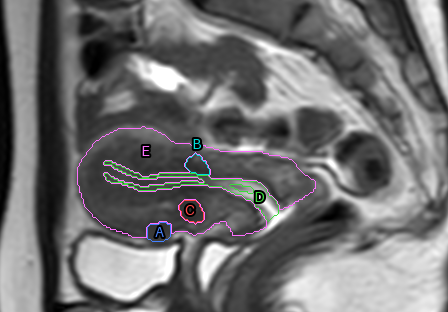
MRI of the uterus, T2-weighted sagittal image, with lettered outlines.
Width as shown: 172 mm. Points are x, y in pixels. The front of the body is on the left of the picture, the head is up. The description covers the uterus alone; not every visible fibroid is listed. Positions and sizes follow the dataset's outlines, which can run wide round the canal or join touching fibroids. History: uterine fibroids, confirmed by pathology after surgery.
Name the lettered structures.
A: fibroid 2
B: fibroid 3
C: fibroid 1
D: endometrial and endocervical canal
E: myometrium and cervical stroma
The plane lies along the endocervical canal and up the endometrial canal. Anteverted uterus. In this plane the uterus measures 9.2 x 4.4 cm, fibroids included. Three fibroids are recorded on this image. Fibroid 1 at (191, 211): 1.1 x 0.8 cm, intramural, in the anterior body just above the isthmus, T2 hypointense to the myometrium. Fibroid 2 at (156, 232): 1.1 x 0.9 cm, intramural/subserosal, in the anterior body. Fibroid 3 at (195, 164): 1.1 x 0.8 cm, submucosal.